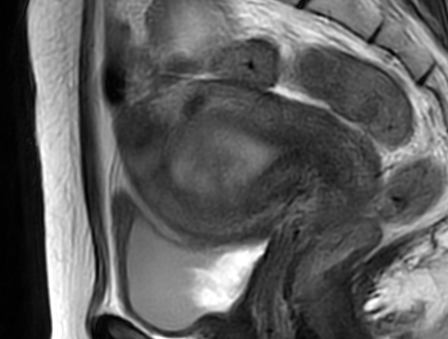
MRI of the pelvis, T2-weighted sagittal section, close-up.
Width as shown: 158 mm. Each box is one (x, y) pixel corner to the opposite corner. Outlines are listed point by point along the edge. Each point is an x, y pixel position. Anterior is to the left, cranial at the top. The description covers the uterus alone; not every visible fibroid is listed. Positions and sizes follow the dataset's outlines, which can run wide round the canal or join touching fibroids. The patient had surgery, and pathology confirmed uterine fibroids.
The plane lies through the body of the uterus and its endometrium. This slice shows at least two myomas. Myoma 1: 2.0 x 1.7 cm, intramural/subserosal, at the posterior fundus, T2 hypointense to the myometrium. Myoma 2: 9 x 6 mm, intramural, in the posterior uterine body. Endometrial thickness is about 12 mm here.
Uterus: outline 205,80 238,80 322,108 363,130 377,164 372,205 330,221 288,214 235,239 176,230 148,206 125,167 113,139 113,118 124,105.
Endometrium: outline 202,128 231,129 274,147 293,147 279,153 245,187 221,195 199,195 176,182 172,158 181,139.
Myoma 1 occupies outline 129,104 148,105 161,114 156,139 138,152 125,152 113,139 113,118 119,108.
Myoma 2 lies at box (183, 95) to (205, 117).